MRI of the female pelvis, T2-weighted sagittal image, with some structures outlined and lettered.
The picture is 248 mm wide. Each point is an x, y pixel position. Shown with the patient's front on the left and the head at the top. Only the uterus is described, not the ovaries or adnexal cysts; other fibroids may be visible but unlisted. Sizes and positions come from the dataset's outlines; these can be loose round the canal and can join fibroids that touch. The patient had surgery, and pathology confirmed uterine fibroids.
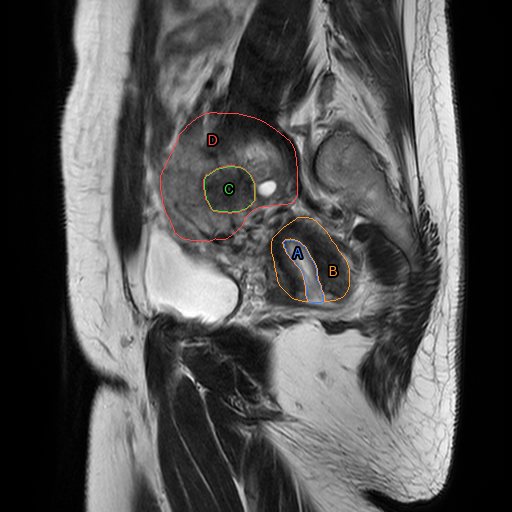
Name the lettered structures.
A: endocervical canal
B: myometrium and cervical stroma
C: fibroid
D: myometrium and cervical stroma
The plane lies through the endocervical canal, with the endometrium out of plane. There is a 27 x 25 mm fibroid at (229, 189). On T2 it is hypointense relative to the myometrium.